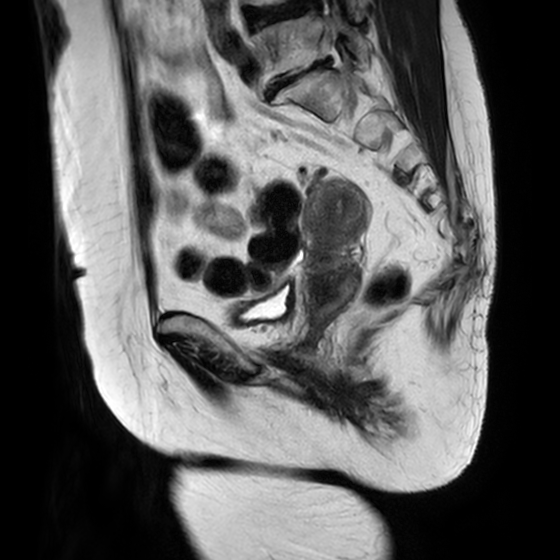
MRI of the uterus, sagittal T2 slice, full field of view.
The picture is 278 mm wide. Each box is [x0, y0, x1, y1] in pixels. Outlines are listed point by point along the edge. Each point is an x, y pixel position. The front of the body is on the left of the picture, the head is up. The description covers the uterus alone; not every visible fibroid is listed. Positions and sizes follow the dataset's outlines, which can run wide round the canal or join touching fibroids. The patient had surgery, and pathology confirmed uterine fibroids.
The slice passes through the edge of the endometrial canal.
Whole uterus: outline 328,182 345,182 362,196 366,223 349,249 352,285 332,305 315,310 304,262 308,242 303,209 309,197.
The endometrium is seen at box [337, 200, 340, 211].